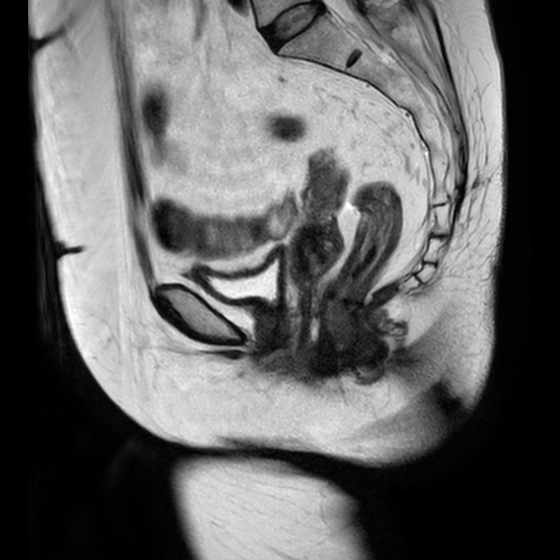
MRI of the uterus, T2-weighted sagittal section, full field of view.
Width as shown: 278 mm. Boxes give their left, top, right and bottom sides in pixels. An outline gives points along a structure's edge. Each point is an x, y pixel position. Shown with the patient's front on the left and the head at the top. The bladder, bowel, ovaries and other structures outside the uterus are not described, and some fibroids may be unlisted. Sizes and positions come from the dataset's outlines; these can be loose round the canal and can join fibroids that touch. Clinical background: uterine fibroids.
The slice passes through the cervix and its canal but beside the endometrium.
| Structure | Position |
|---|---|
| whole uterus | outline (322, 148) (329, 150) (341, 165) (349, 168) (350, 180) (334, 221) (333, 234) (328, 239) (327, 248) (332, 263) (307, 288) (296, 276) (294, 264) (308, 216) (305, 181) (310, 171) (311, 154) |
| endocervical canal | box left=306, top=247, right=320, bottom=273 |